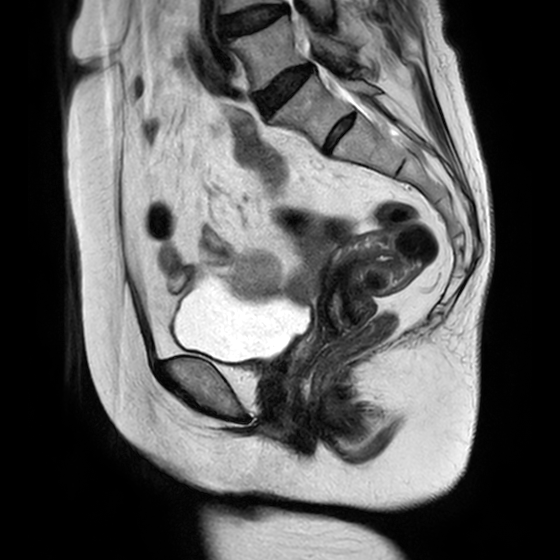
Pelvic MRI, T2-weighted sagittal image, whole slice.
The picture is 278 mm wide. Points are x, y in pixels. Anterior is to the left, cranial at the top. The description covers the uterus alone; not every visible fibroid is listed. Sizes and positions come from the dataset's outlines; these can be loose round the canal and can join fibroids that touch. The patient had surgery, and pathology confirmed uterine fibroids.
The slice passes through the endocervical canal and the edge of the endometrial canal. Two myomas are recorded on this image. Myoma 1 at (416, 244): 23 x 21 mm, intramural/subserosal, at the fundus, T2 hypointense to the myometrium. Myoma 2 at (378, 278): 13 x 11 mm, intramural, in the posterior body. Myoma 1 bulges the serosal contour.